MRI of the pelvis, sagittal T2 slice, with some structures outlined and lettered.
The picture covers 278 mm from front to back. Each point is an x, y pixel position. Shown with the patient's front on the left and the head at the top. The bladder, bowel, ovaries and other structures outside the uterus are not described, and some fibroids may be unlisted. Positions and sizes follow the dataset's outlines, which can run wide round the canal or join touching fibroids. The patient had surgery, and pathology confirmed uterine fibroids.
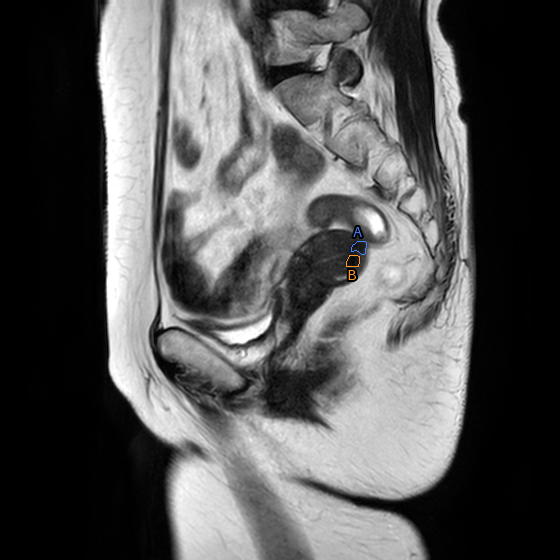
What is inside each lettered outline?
A: leiomyoma 1
B: leiomyoma 2
The slice passes through the body of the uterus and its endometrium. This slice shows at least two leiomyomas. Leiomyoma 1 at (360, 246): 9 x 8 mm, intramural/subserosal. Leiomyoma 2 at (353, 260): 9 x 8 mm.